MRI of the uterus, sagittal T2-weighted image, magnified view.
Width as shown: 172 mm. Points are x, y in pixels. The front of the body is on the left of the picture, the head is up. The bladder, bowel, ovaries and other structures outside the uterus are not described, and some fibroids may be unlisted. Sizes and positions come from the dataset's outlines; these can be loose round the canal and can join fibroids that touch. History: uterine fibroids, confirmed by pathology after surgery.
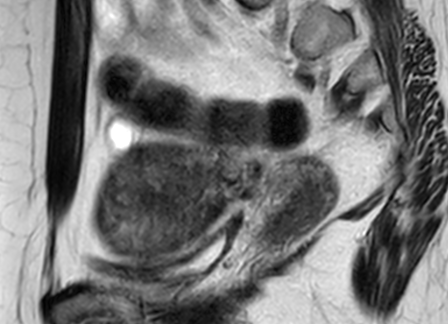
The slice passes through the lateral part of the uterus.
[{"name": "myometrium", "at": "(155, 197)"}]